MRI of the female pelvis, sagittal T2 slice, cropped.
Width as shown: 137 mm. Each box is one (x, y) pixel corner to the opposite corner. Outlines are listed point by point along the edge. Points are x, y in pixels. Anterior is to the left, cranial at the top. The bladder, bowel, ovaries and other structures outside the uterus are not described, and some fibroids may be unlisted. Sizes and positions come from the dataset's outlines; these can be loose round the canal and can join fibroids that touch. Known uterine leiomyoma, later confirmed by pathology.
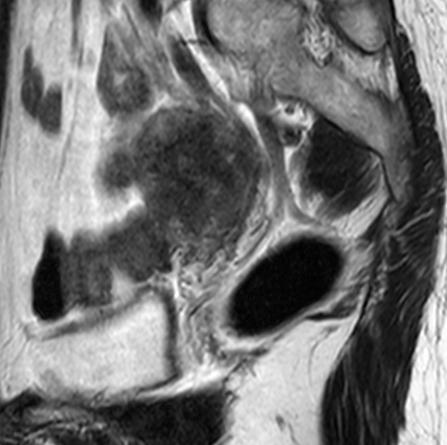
This image runs through the lateral part of the uterus, away from the endometrium.
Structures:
- Whole uterus: box (131, 101) to (261, 262)